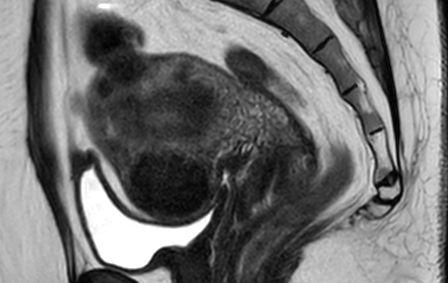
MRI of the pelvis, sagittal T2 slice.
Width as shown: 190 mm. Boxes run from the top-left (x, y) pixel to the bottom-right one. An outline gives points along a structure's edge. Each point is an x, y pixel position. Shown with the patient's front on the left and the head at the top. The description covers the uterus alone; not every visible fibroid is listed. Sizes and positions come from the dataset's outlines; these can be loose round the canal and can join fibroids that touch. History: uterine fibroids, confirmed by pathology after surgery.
The slice passes along the endocervical canal and up the endometrial canal. The uterus is anteverted. At least six fibroids are seen. Fibroid 1: 40 x 32 mm, intramural/subserosal, high in the anterior body, near the fundus, T2 hypointense to the myometrium. Fibroid 2: 18 x 14 mm, intramural/subserosal, in the posterior fundus, T2 hypointense to the myometrium. Fibroid 3: 13 x 12 mm, in the posterior body. Fibroid 4: 10 x 9 mm, intramural, in the posterior uterine body. Fibroid 5: 8 x 7 mm, intramural, in the posterior fundus. Fibroid 6: 8 x 6 mm, in the posterior fundus. Fibroid 1 bulges the serosal contour.
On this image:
- Uterus with any fibroids: outline 118,51 192,56 276,99 292,112 314,150 314,166 302,188 239,222 243,182 232,178 218,187 204,213 189,220 164,222 138,209 84,123 93,78
- Endocervical canal: outline 276,164 273,190 291,197 269,210 250,216 272,179
- Endometrial canal: box (147, 113) to (176, 123)
- Fibroid 1: outline 147,148 190,153 203,164 209,175 209,202 204,213 180,222 164,222 141,211 127,199 121,174 127,162
- Fibroid 2: outline 118,51 132,51 144,61 146,70 134,83 121,83 109,75 106,61
- Fibroid 3: outline 199,78 208,79 211,83 211,102 207,105 200,105 193,102 187,92 189,84
- Fibroid 4: box (174, 62) to (193, 82)
- Fibroid 5: box (97, 78) to (113, 96)
- Fibroid 6: box (123, 97) to (140, 110)